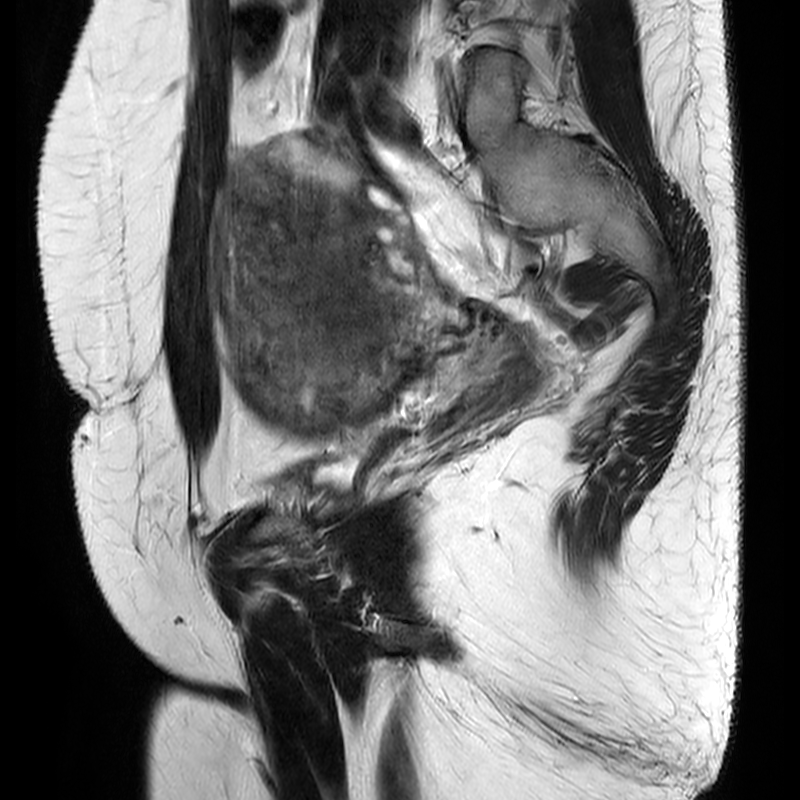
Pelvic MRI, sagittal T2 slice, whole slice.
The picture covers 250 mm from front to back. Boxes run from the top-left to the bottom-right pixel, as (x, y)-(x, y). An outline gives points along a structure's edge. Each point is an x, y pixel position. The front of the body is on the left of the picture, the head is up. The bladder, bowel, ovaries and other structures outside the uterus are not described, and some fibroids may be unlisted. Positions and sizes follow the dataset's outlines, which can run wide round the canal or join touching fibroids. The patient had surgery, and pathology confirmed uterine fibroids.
The slice passes through the lateral part of the uterus. A 29 x 23 mm fibroid is seen at (306, 357). It is larger on neighboring slices. It is T2 isointense to the myometrium.